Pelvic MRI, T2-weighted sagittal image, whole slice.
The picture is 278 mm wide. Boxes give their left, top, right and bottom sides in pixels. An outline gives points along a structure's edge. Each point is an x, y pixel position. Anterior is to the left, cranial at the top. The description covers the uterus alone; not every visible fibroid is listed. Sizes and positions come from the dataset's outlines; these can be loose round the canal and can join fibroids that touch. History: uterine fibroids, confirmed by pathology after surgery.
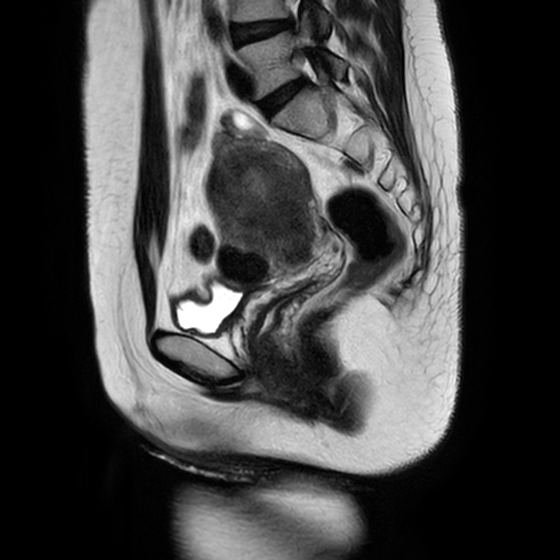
The slice passes through the body of the uterus and its endometrium. At least two fibroids are seen. Fibroid 1: 27 x 19 mm, intramural/subserosal, low in the anterior body, near the isthmus, T2 hypointense to the myometrium. Fibroid 2: 18 x 18 mm, intramural/subserosal, T2 isointense to the myometrium.
Uterus with any fibroids: outline (244, 138) (271, 142) (290, 152) (308, 170) (312, 189) (312, 261) (299, 271) (252, 283) (237, 283) (220, 273) (218, 229) (207, 193) (218, 153).
Endometrium: box left=247, top=169, right=265, bottom=199.
Fibroid 1 occupies outline (225, 244) (263, 255) (268, 264) (264, 277) (252, 283) (237, 283) (223, 277) (217, 266) (217, 253).
Fibroid 2 is seen at outline (289, 234) (301, 235) (310, 241) (311, 256) (307, 262) (293, 267) (283, 262) (280, 241) (283, 236).